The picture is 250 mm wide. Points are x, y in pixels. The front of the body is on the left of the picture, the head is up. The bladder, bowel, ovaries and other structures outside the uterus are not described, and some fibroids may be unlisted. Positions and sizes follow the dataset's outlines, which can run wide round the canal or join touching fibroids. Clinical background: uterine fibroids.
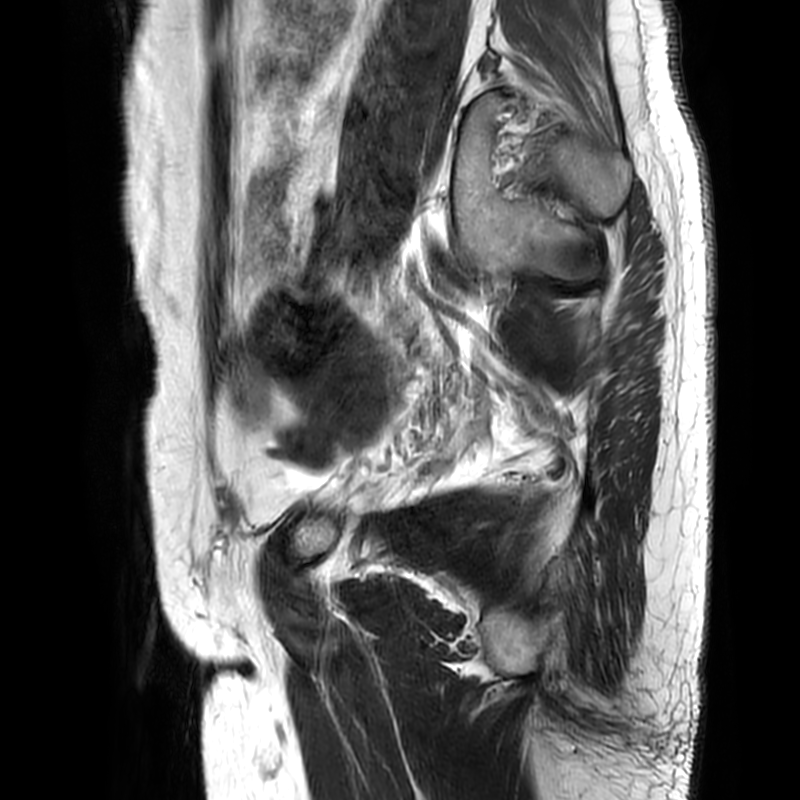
MRI of the pelvis, sagittal T2 slice, full field of view.
Level: through a fibroid, away from the endometrium. There is a 58 x 34 mm myoma. It is hypointense to the myometrium on T2.
The myoma is seen at (320, 356).